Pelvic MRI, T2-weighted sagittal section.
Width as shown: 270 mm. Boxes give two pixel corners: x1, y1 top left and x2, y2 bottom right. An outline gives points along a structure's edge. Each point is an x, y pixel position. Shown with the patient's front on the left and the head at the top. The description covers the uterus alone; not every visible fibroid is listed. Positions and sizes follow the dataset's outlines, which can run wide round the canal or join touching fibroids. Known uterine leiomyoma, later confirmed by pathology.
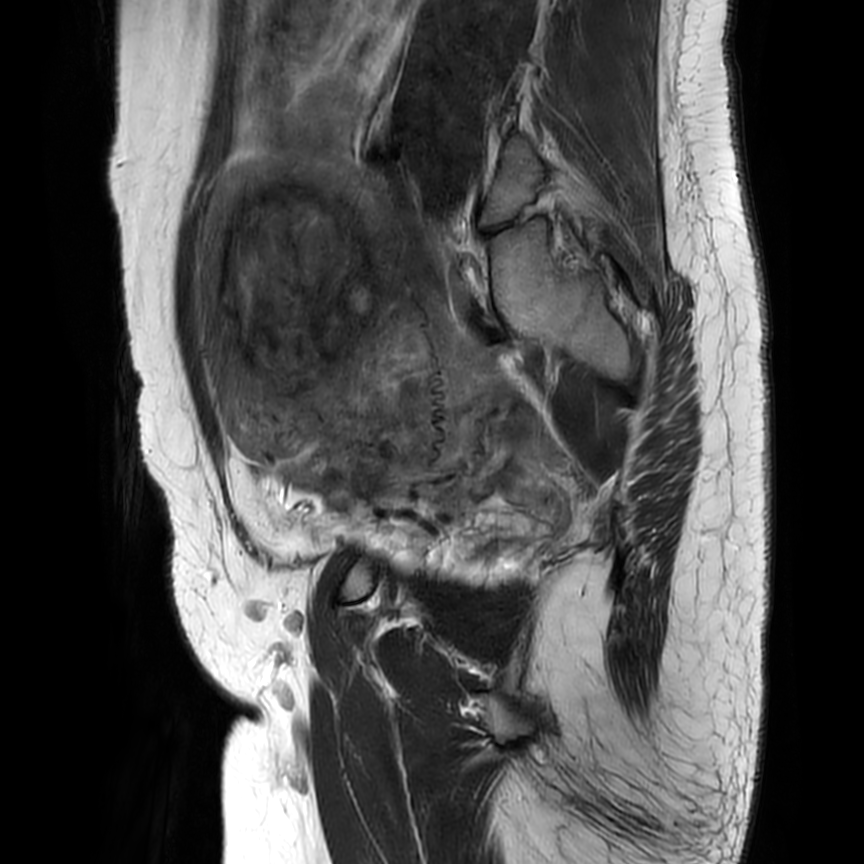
Level: through the lateral part of the uterus, away from the endometrium. A 68 x 47 mm intramural fibroid is seen. It is hypointense to the myometrium on T2.
Whole uterus: outline 278,157 365,168 431,227 444,248 459,329 553,438 557,473 547,494 500,517 467,522 358,514 282,477 231,438 203,351 202,250 224,175.
The fibroid lies at outline 282,179 315,181 346,198 375,280 376,300 344,354 296,394 279,391 252,367 226,294 236,207 252,189.